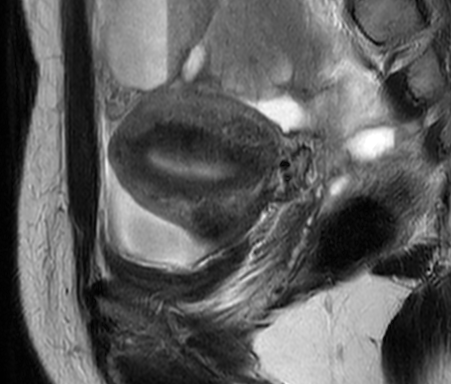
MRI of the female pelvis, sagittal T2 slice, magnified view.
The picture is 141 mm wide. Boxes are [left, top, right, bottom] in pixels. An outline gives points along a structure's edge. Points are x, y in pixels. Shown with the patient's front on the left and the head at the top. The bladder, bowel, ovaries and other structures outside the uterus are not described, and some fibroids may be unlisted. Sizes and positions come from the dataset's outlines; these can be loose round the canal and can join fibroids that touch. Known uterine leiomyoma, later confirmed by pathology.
Findings: Level: through the body of the uterus and its endometrium. A fibroid in the anterior body just above the isthmus measures 1.8 x 1.5 cm. It is hypointense to the myometrium on T2. Endometrial thickness is about 5 mm here.
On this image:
- Whole uterus: outline 173,81 223,95 288,136 322,144 316,177 298,195 269,201 242,236 217,252 142,206 110,168 107,152 119,123 152,90
- Endometrial canal: outline 149,146 158,150 181,151 196,159 232,162 242,167 233,177 190,180 169,175 147,162 145,153
- Fibroid: outline 206,201 218,201 228,209 234,206 244,216 243,226 220,242 200,243 190,228 190,208
Impression: Uterine fibroid, 1.8 x 1.5 cm in this plane.